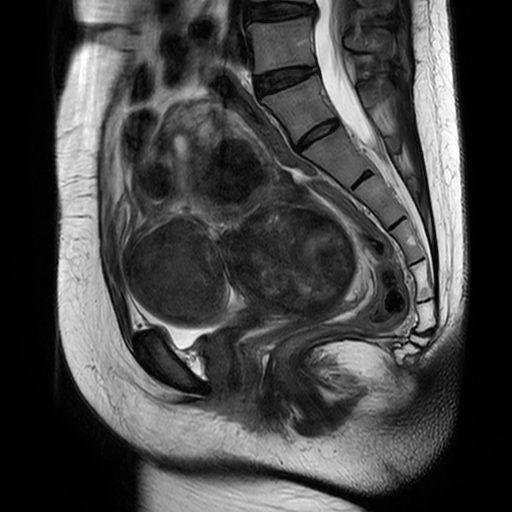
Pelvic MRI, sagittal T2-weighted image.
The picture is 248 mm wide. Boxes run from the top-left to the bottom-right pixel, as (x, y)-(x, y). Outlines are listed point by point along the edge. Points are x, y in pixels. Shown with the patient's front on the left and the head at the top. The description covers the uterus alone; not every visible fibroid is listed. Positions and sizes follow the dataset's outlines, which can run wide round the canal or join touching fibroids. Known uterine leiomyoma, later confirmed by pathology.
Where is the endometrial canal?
Box (170, 132)-(189, 196).
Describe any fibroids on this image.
This slice shows at least four leiomyomas. Leiomyoma 1 at (294, 257): 6.3 x 5.1 cm, intramural/subserosal. Leiomyoma 2 at (175, 268): 5.2 x 4.5 cm, intramural, in the anterior uterine body, reaching the serosa, T2 hypointense to the myometrium. Leiomyoma 3 at (232, 173): 3.4 x 2.7 cm, in the posterior body, T2 hypointense to the myometrium. Leiomyoma 4 at (153, 178): 1.9 x 1.7 cm, high in the anterior body, near the fundus, T2 hypointense to the myometrium. Leiomyoma 1 bulges the serosal contour.
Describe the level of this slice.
This image runs through the endometrial canal.